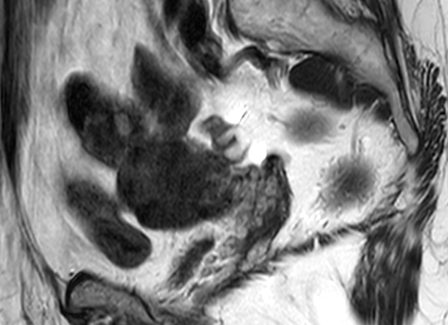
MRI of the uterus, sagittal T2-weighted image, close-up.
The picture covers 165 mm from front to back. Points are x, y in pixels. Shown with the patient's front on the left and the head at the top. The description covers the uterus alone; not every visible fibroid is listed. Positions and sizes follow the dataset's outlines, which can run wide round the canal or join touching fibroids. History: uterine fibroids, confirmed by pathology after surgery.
Level: through the lateral part of the uterus, away from the endometrium. At least four myomas are seen. Myoma 1: 9 x 7 mm, intramural/subserosal. Myoma 2: 10 x 7 mm. Myoma 3: 7 x 6 mm, intramural/subserosal. Myoma 4: 4 x 4 mm, intramural/subserosal.
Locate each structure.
The myometrium is seen at (182, 186).
Myoma 1 is seen at (138, 152).
Myoma 2 lies at (142, 211).
Myoma 3: (179, 150).
Myoma 4 is seen at (202, 213).